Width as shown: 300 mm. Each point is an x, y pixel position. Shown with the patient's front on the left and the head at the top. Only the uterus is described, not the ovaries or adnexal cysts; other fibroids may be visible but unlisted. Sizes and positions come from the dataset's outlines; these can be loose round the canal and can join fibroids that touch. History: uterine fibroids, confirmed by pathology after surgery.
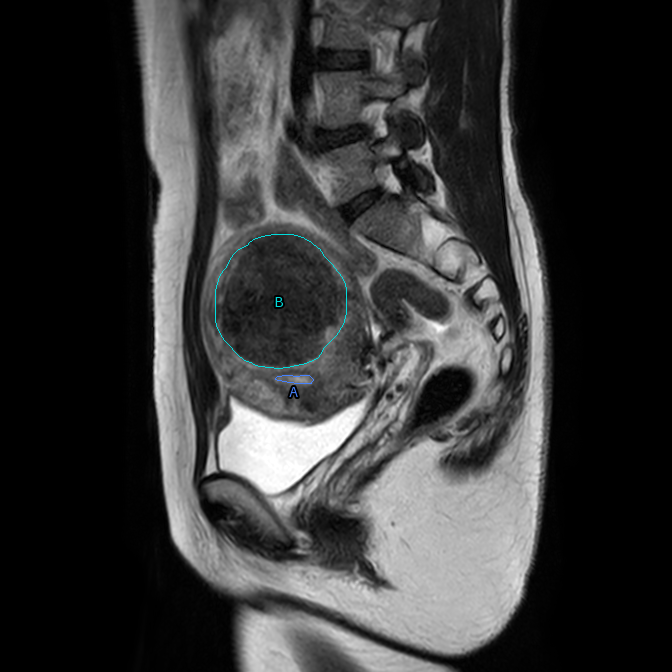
MRI of the female pelvis, sagittal T2 slice, with some structures outlined and lettered.
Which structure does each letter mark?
A: endometrium
B: fibroid
The slice passes through the endometrial canal. There is a 62 x 60 mm transmural (submucosal/subserosal) fibroid in the posterior body and fundus. On T2 it is hypointense relative to the myometrium.